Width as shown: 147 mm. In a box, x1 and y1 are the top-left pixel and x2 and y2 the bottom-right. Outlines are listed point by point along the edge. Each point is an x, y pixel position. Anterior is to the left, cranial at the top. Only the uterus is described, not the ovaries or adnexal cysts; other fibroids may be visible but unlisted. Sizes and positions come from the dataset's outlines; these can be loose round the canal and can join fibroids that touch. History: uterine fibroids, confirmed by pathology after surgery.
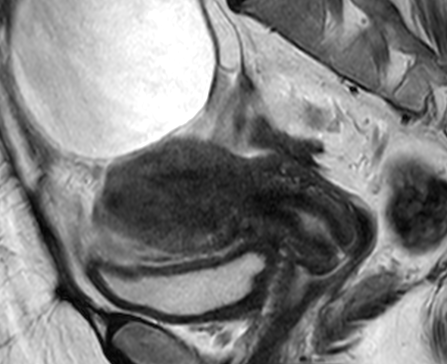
MRI of the uterus, T2-weighted sagittal section.
Level: through the endocervical canal, with the endometrium out of plane. A 6 x 5 mm intramural fibroid is seen.
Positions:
- Uterus with any fibroids: outline 185,138 244,159 290,158 349,210 353,247 331,269 315,274 269,237 181,258 96,221 108,163
- Endocervical canal: outline 287,205 300,208 306,212 319,213 331,235 344,250 343,259 341,260 337,256 321,234 309,235 303,233 300,230 300,216 293,210 281,209
- Fibroid: box x1=107 y1=193 x2=122 y2=206